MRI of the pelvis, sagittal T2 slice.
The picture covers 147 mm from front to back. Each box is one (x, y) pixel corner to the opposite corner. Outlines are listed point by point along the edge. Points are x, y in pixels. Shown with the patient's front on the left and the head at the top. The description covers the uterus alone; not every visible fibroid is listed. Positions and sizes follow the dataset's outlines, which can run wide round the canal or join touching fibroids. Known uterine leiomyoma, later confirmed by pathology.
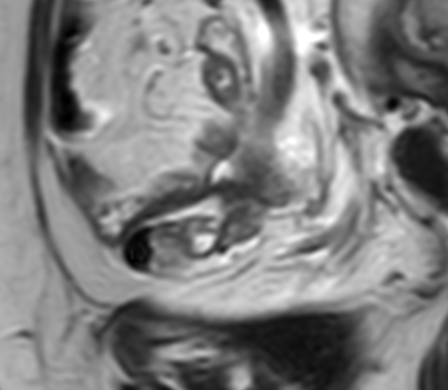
The slice passes through the lateral part of the uterus.
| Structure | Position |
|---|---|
| whole uterus | box (220, 207) to (261, 245) |